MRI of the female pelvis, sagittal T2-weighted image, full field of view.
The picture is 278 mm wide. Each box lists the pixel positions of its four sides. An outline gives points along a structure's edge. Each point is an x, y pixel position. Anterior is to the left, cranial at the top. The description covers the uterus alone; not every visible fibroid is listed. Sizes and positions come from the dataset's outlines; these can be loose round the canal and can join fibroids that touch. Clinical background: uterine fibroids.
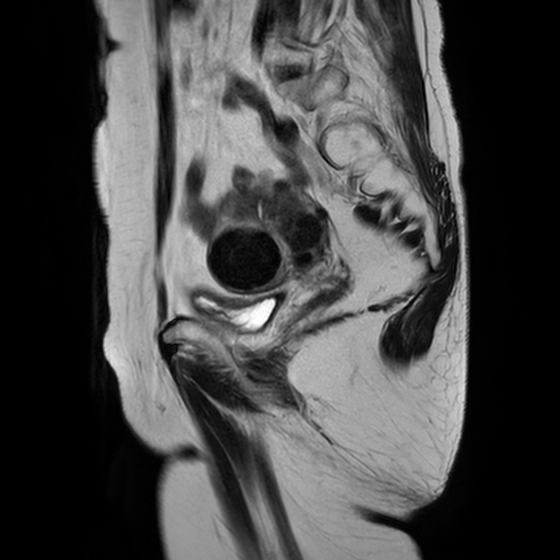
The slice passes through the edge of the endometrial canal. This slice shows at least five leiomyomas. Leiomyoma 1: 37 x 31 mm, intramural/subserosal, in the anterior body, T2 hypointense to the myometrium. Leiomyoma 2: 21 x 15 mm, intramural, low in the posterior body, near the isthmus, T2 hypointense to the myometrium. Leiomyoma 3: 10 x 7 mm, intramural. Leiomyoma 4: 7 x 5 mm, intramural/subserosal, in the posterior fundus. Leiomyoma 5: 6 x 5 mm, intramural/subserosal, in the posterior body just above the isthmus.
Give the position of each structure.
The uterus with any fibroids lies at outline (263, 180) (284, 181) (326, 210) (325, 253) (310, 270) (284, 283) (256, 292) (235, 292) (207, 265) (216, 216) (230, 192).
Endometrial canal: box left=258, top=198, right=261, bottom=218.
Leiomyoma 1: outline (228, 228) (259, 230) (277, 246) (279, 262) (264, 285) (248, 288) (227, 285) (207, 265) (211, 246).
Leiomyoma 2 lies at outline (308, 215) (314, 216) (321, 226) (321, 237) (319, 241) (314, 246) (303, 251) (290, 250) (293, 236) (299, 230) (296, 222) (299, 218).
Leiomyoma 3 occupies box left=295, top=253, right=312, bottom=266.
Leiomyoma 4 occupies box left=274, top=181, right=287, bottom=189.
Leiomyoma 5: box left=317, top=208, right=326, bottom=217.